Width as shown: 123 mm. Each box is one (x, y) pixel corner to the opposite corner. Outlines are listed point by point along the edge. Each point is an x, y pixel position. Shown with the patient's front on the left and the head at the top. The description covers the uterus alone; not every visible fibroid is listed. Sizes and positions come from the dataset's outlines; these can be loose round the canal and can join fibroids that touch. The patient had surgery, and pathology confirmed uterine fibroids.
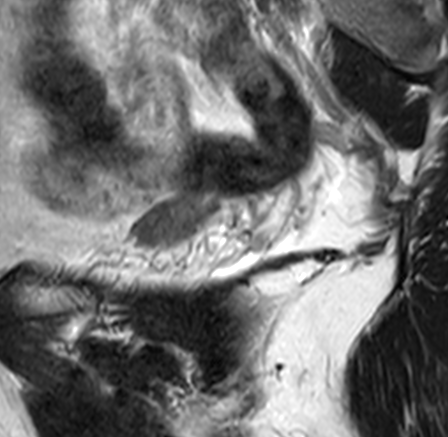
MRI of the uterus, T2-weighted sagittal image, close-up.
Level: through the lateral part of the uterus.
Positions:
- Uterus with any fibroids: box (129, 184) to (218, 246)